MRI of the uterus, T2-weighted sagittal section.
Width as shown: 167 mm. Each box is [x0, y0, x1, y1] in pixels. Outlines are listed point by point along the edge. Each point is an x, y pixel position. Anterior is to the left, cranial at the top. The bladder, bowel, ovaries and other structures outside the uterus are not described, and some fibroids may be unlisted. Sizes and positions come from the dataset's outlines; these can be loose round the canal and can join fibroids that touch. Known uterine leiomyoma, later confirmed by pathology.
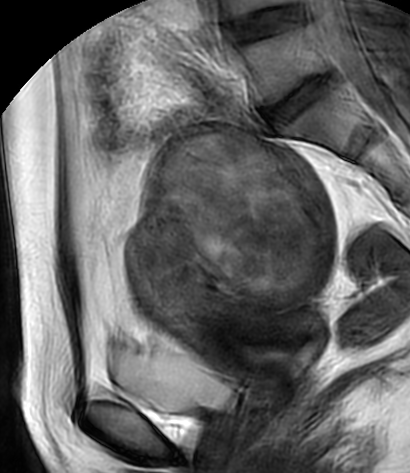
This image runs through the endocervical canal, with the endometrium out of plane. A 7.6 x 4.8 cm intramural leiomyoma is seen. It is of intermediate signal on T2.